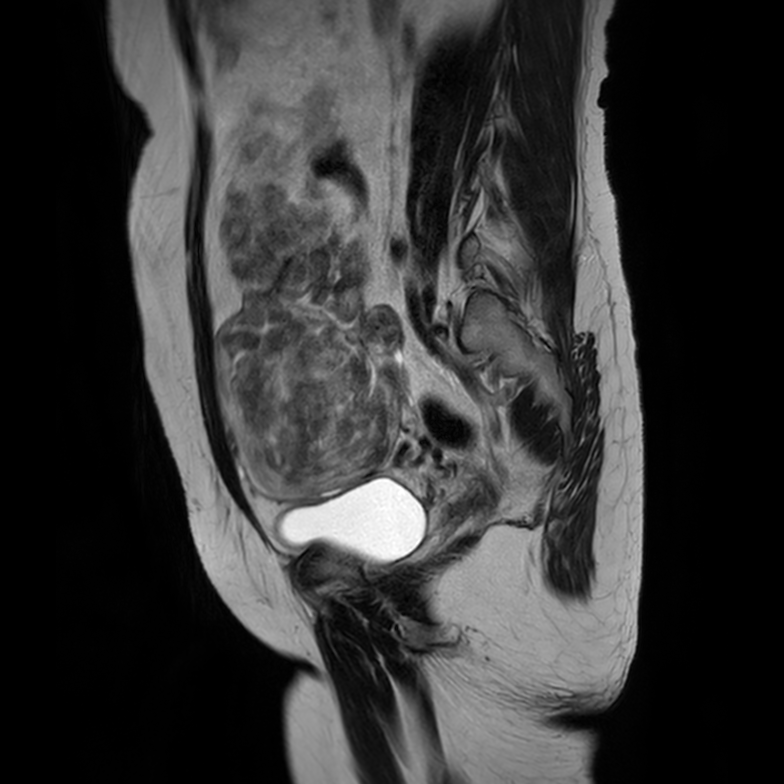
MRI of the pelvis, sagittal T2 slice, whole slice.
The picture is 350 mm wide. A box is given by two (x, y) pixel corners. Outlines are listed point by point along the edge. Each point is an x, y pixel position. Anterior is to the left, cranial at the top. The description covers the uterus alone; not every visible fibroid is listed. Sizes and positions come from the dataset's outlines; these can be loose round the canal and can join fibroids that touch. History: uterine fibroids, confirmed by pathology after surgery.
Findings: The slice passes through the lateral part of the uterus. A fibroid measures 149 x 89 mm. It is heterogeneous on T2, with areas of lower and higher signal.
Positions:
- Whole uterus: outline (477, 477) (483, 477) (490, 488) (498, 494) (493, 507) (479, 509) (469, 515) (464, 520) (465, 521) (461, 523) (442, 524) (443, 509) (457, 500) (471, 486)
- Fibroid: outline (230, 179) (277, 183) (292, 203) (327, 199) (344, 238) (360, 236) (365, 241) (367, 280) (360, 307) (380, 302) (390, 306) (403, 332) (406, 388) (398, 403) (391, 449) (361, 480) (322, 498) (267, 496) (249, 481) (227, 443) (214, 345) (219, 326) (242, 307) (218, 237)
Impression: Uterine fibroid, 149 x 89 mm in this plane.